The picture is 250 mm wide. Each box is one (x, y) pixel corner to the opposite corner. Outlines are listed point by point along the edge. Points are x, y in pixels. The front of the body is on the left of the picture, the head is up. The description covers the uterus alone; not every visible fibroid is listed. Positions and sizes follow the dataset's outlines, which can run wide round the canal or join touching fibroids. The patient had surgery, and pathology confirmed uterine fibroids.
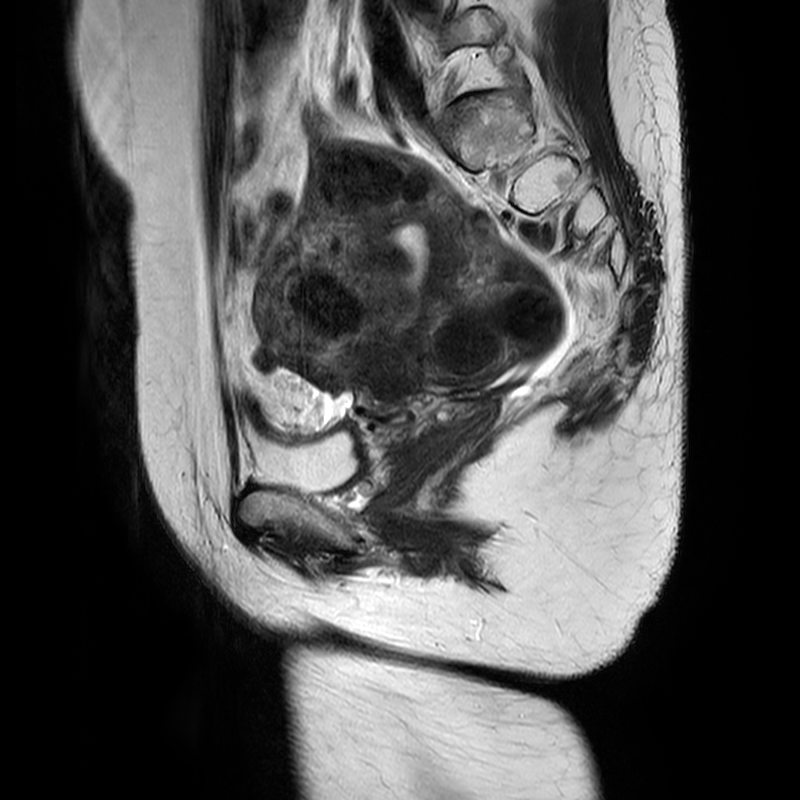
MRI of the female pelvis, sagittal T2-weighted image, full field of view.
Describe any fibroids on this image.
At least six leiomyomas are seen. Leiomyoma 1 at (352, 181): 3.0 x 1.9 cm, intramural, in the anterior fundus, T2 hypointense to the myometrium. Leiomyoma 2 at (326, 304): 2.6 x 1.9 cm, intramural, in the anterior uterine body, T2 hypointense to the myometrium. Leiomyoma 3 at (385, 262): 2.8 x 2.0 cm, submucosal, T2 isointense to the myometrium. Leiomyoma 4 at (462, 343): 2.3 x 1.9 cm, intramural, in the posterior body, T2 hypointense to the myometrium. Leiomyoma 5 at (533, 317): 2.1 x 1.6 cm, intramural, in the posterior body, T2 hypointense to the myometrium. Leiomyoma 6 at (416, 187): 1.0 x 0.8 cm, intramural, in the fundus, T2 hypointense to the myometrium.
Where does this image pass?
Level: through the body of the uterus and its endometrium.
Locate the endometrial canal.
Outline 397,224 421,226 427,236 429,248 424,264 422,300 418,314 407,329 390,334 393,323 409,309 413,297 401,285 399,279 400,276 410,277 414,269 412,261 395,242 388,241 379,233.